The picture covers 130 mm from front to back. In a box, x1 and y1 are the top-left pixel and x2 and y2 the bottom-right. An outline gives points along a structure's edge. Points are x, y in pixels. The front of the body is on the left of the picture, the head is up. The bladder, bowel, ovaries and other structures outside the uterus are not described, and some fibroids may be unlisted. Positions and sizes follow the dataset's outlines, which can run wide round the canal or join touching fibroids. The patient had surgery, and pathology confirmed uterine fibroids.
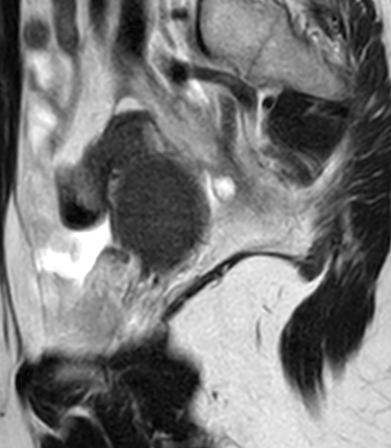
MRI of the uterus, sagittal T2 slice, close-up.
Level: through the lateral part of the uterus, away from the endometrium. A myoma measures 37 x 28 mm. It is T2 isointense to the myometrium.